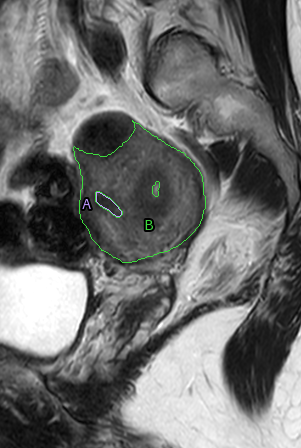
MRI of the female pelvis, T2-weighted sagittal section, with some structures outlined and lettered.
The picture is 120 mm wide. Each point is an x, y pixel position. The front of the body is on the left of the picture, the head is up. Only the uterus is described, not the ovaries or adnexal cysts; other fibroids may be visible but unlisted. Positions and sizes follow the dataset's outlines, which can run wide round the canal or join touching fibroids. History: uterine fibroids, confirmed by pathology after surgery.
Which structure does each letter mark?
A: fibroid 2
B: myometrium
The slice passes through the edge of the endometrial canal. This slice shows at least two fibroids. Fibroid 1 at (102, 133): 26 x 18 mm, in the fundus, T2 hypointense to the myometrium. Fibroid 2 at (107, 203): 14 x 5 mm, in the anterior uterine body.